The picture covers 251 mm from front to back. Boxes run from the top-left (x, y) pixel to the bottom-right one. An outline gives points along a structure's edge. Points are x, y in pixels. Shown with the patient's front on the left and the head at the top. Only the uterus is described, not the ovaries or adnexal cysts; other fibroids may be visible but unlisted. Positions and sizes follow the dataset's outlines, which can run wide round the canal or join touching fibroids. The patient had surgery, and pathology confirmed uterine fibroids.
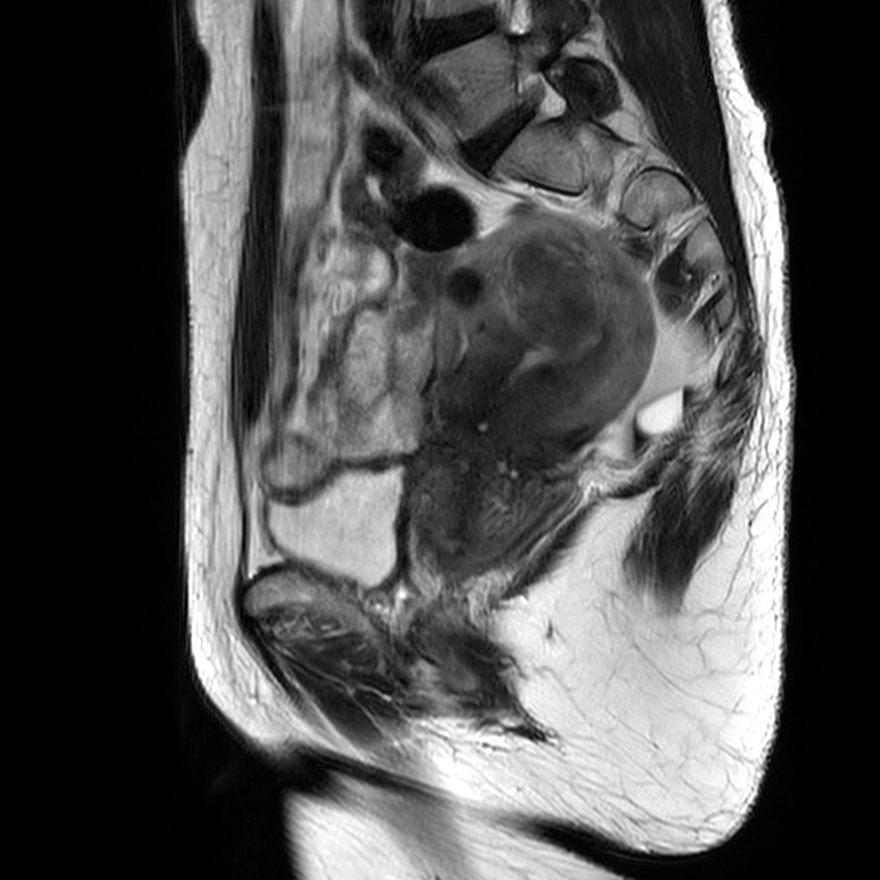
MRI of the pelvis, sagittal T2 slice, full field of view.
The plane lies through the body of the uterus and its endometrium. At least three leiomyomas are seen. Leiomyoma 1: 3.8 x 2.9 cm, submucosal. Leiomyoma 2: 1.3 x 1.2 cm, T2 hypointense to the myometrium. Leiomyoma 3: 8 x 6 mm, submucosal. Leiomyoma 1 borders the endometrium but lies partly within the myometrium.
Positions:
- Uterus with any fibroids: box (405, 211) to (657, 571)
- Endometrial canal: outline 502,287 516,325 535,342 560,357 565,356 570,349 586,346 592,337 600,336 599,340 583,357 568,364 533,365 521,374 511,388 514,368 523,361 526,352 535,350 536,347 512,323 504,308
- Canal at the isthmus: box (477, 423) to (486, 430)
- Leiomyoma 1: box (502, 229) to (608, 356)
- Leiomyoma 2: box (444, 266) to (485, 311)
- Leiomyoma 3: box (534, 364) to (558, 385)